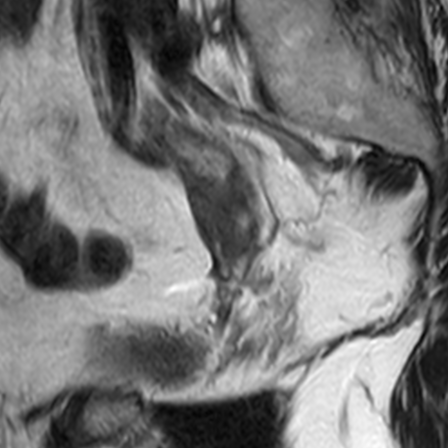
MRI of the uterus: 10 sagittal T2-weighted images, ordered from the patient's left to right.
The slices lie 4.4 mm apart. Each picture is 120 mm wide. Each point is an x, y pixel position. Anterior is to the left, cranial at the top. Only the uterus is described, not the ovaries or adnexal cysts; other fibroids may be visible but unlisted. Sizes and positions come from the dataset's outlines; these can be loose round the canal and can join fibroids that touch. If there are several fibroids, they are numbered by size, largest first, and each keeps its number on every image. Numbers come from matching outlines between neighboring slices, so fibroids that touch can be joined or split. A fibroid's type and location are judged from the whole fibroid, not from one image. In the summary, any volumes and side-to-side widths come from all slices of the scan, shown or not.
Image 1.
This image runs through the left lateral part of the uterus, away from the endometrium. One leiomyoma is recorded on this image. Leiomyoma 2: 6 x 4 mm, intramural. Points: myometrium (228, 242), leiomyoma 2 (242, 221).
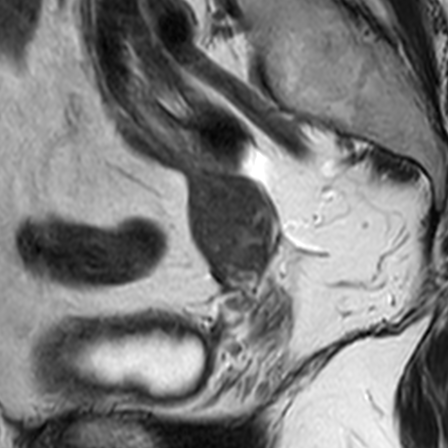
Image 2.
This image runs through the left lateral part of the uterus, away from the endometrium. Points: myometrium (232, 223).
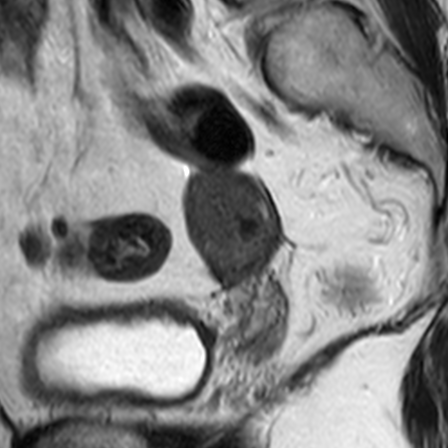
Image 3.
The slice passes through the left lateral part of the uterus, away from the endometrium. At least one leiomyoma is seen. Leiomyoma 1: 7 x 6 mm, intramural. Points: myometrium (212, 201), leiomyoma 1 (246, 224).
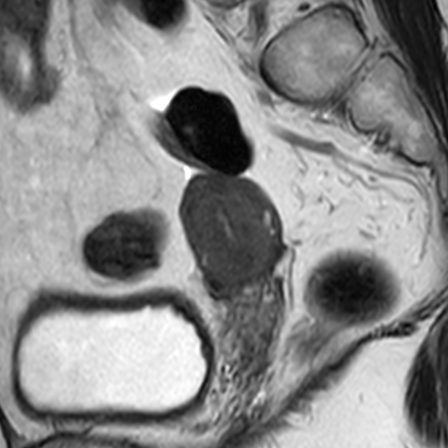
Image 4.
This image runs through the myometrium, at the margin of the endometrial canal. Points: myometrium (228, 262), endometrial canal (221, 214).
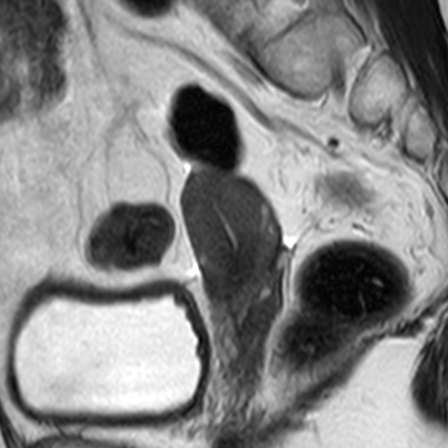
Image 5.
Level: through the myometrium, at the margin of the endometrial canal. Points: cervical stroma (232, 277), endometrial canal (230, 232).
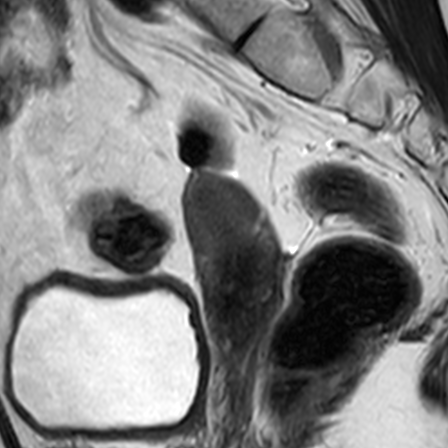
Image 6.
This image runs through the myometrium beside the endometrial canal. Points: myometrium (233, 237).
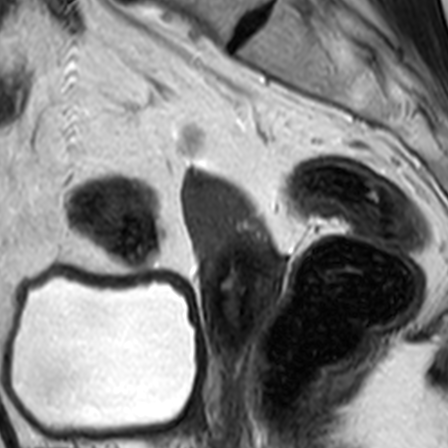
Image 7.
Level: through the endocervical canal, with the endometrium out of plane. Points: myometrium (223, 224), endocervical canal (232, 289).
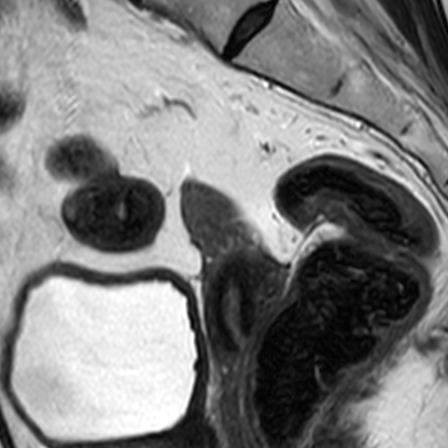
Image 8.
This image runs through the cervix and its canal but beside the endometrium. Points: myometrium (226, 252), endocervical canal (233, 295).
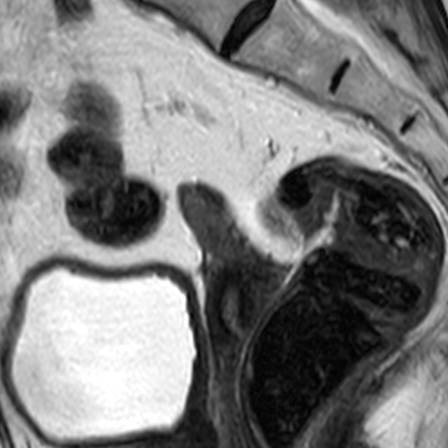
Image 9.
The plane lies through the cervix and its canal but beside the endometrium. Points: myometrium (232, 262), endocervical canal (230, 308).
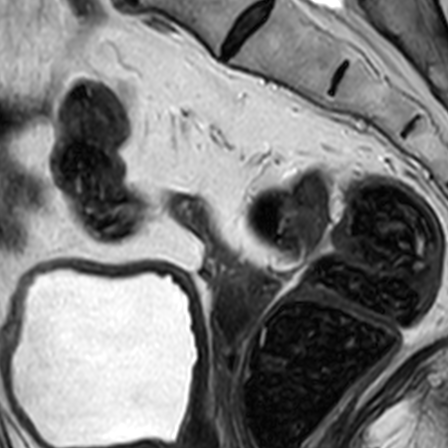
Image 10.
This image runs through the myometrium, with the endometrium out of plane. Points: cervical stroma (241, 293).
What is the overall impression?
At least two leiomyomas are recorded. Leiomyoma 1, the largest (image 3): 7 x 6 mm, intramural. Leiomyoma 2 (image 1): 6 x 4 mm, intramural. The diagnosis of leiomyoma was confirmed by pathology.